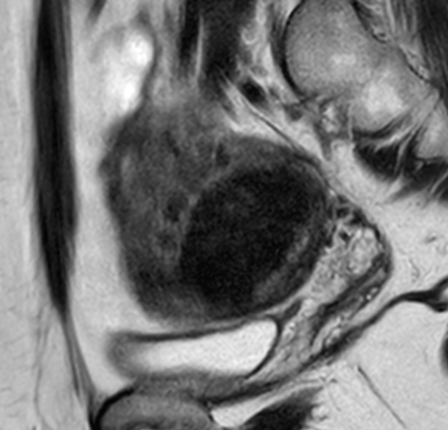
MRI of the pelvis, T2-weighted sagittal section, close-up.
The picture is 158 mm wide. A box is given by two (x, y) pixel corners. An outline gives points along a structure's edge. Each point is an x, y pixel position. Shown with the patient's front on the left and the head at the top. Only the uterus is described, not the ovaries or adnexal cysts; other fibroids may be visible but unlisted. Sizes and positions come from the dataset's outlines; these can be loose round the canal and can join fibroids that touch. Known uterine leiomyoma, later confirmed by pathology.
The plane lies through the lateral part of the uterus, away from the endometrium. Four fibroids are recorded on this image. Fibroid 1: 56 x 38 mm, T2 hypointense to the myometrium. Fibroid 2: 10 x 7 mm, intramural. Fibroid 3: 9 x 5 mm, intramural. Fibroid 4: 10 x 4 mm, intramural.
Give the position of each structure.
The uterus with any fibroids is seen at outline (184, 98) (205, 103) (239, 136) (302, 155) (326, 187) (332, 246) (296, 291) (259, 313) (186, 323) (148, 311) (125, 281) (100, 166) (118, 121) (146, 103) (167, 110).
Fibroid 1: outline (247, 169) (291, 170) (306, 194) (306, 221) (282, 263) (252, 287) (247, 299) (205, 303) (179, 275) (179, 249) (204, 190) (223, 174).
Fibroid 2 is seen at box (168, 195)-(186, 221).
Fibroid 3 lies at box (216, 143)-(229, 166).
Fibroid 4: outline (164, 131) (167, 131) (174, 139) (174, 143) (180, 150) (179, 155) (172, 153) (169, 143) (163, 136).